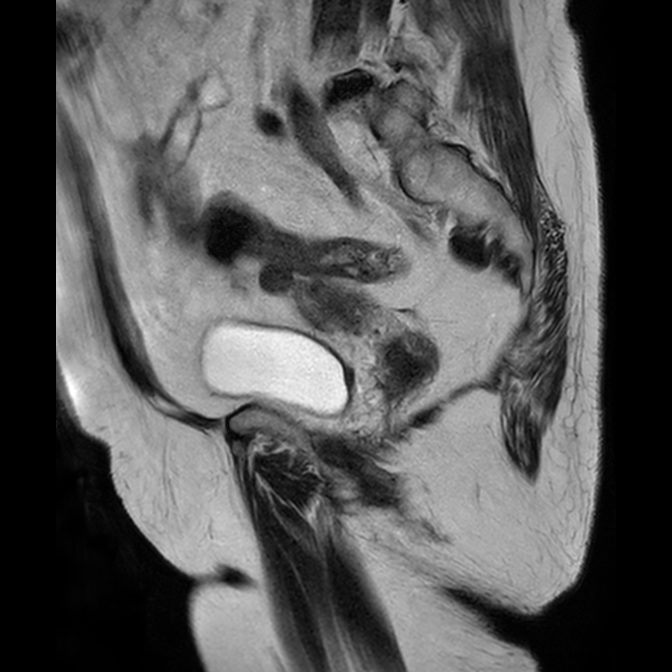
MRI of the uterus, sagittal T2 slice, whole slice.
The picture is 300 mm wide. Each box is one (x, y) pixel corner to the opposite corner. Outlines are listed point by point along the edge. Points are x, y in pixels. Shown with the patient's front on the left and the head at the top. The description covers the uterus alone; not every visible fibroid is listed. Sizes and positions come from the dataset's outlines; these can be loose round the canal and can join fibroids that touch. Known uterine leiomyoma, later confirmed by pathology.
Level: through the myometrium beside the endometrial canal. A subserosal fibroid at (276, 278) measures 16 x 16 mm. On T2 it is hypointense relative to the myometrium.